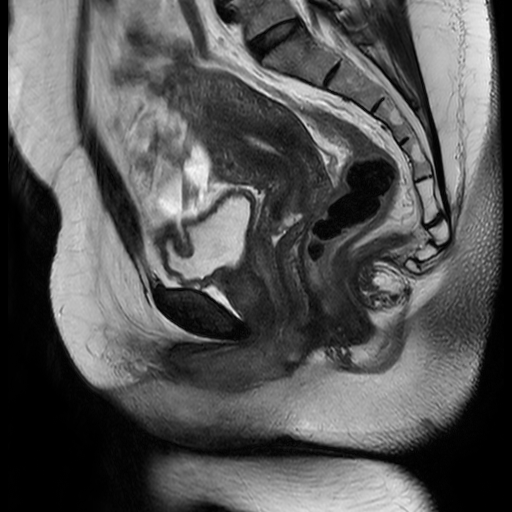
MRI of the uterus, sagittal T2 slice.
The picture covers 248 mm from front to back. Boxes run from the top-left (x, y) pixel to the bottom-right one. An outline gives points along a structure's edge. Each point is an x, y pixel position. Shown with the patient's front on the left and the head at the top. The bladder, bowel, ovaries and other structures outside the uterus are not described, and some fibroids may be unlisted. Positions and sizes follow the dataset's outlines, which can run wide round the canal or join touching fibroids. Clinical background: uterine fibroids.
This image runs through the endometrial and endocervical canals. The uterus is anteverted. Size of the uterus in this plane: 98 x 54 mm, myomas included. At least two myomas are seen. Myoma 1 at (229, 164): 5 x 5 mm, intramural, in the anterior body. Myoma 2 at (219, 162): 5 x 4 mm, intramural, in the anterior uterine body. At least two nabothian cysts are seen, the largest 5 mm.